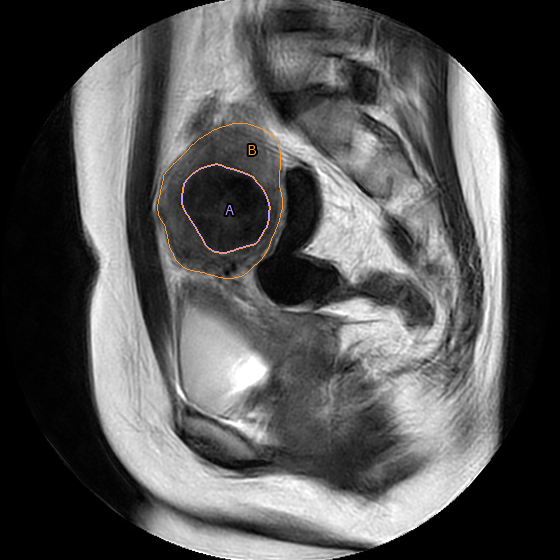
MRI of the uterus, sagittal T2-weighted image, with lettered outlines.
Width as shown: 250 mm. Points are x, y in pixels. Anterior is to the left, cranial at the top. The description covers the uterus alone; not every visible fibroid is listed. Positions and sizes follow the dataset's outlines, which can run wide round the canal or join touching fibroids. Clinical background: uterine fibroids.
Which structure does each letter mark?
A: fibroid
B: myometrium
The plane lies through the lateral part of the uterus, away from the endometrium. A 42 x 37 mm intramural fibroid is seen. It is hypointense to the myometrium on T2.